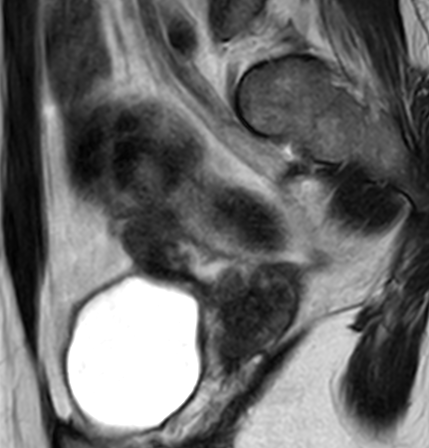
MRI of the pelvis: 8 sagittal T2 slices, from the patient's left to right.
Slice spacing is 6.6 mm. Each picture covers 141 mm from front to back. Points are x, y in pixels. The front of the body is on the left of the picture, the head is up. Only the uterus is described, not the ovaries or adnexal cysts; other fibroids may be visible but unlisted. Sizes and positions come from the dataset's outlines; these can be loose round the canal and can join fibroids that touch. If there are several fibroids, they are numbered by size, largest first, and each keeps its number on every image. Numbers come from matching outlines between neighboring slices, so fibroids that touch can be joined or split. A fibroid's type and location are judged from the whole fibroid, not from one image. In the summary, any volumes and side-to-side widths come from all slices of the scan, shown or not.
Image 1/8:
The slice passes through the left lateral part of the uterus, away from the endometrium.
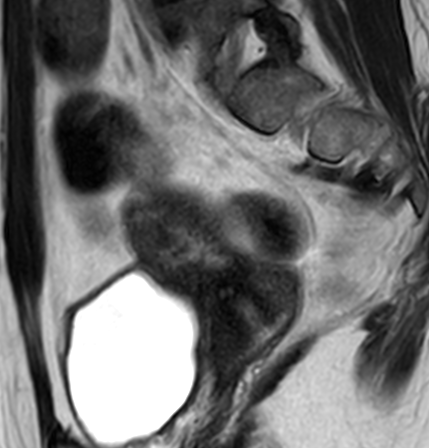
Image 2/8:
The slice passes through the cervix and its canal but beside the endometrium.
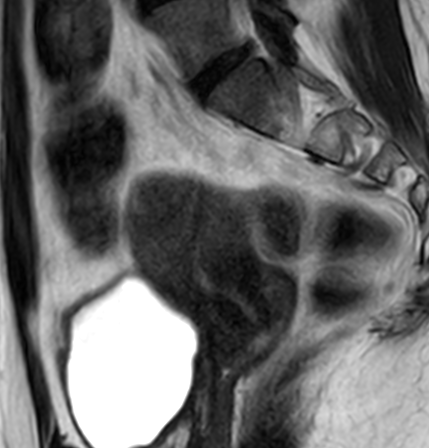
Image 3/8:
The slice passes through the cervix and its canal but beside the endometrium.
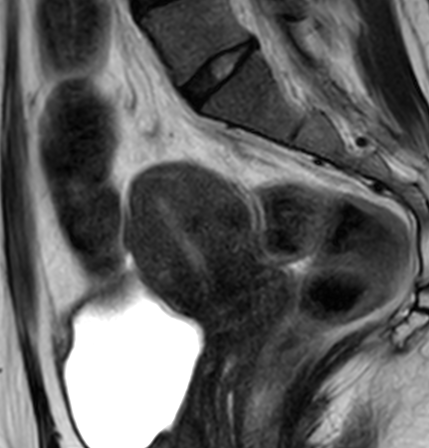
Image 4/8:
The slice passes through the body of the uterus and its endometrium. This slice shows at least two leiomyomas. Leiomyoma 1 at (230, 214): 12 x 9 mm, intramural, in the posterior body. Leiomyoma 3 at (196, 220): 8 x 5 mm.
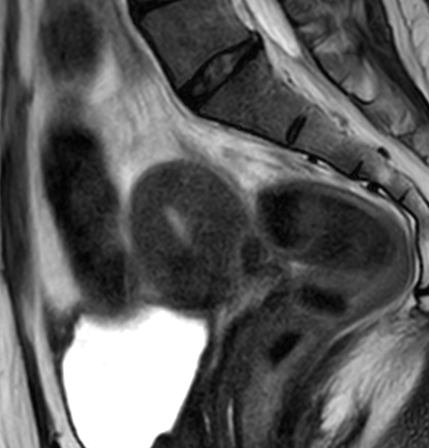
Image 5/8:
This image runs through the body of the uterus and its endometrium. One leiomyoma is recorded on this image. Leiomyoma 2 at (253, 253): 12 x 9 mm, T2 hypointense to the myometrium.
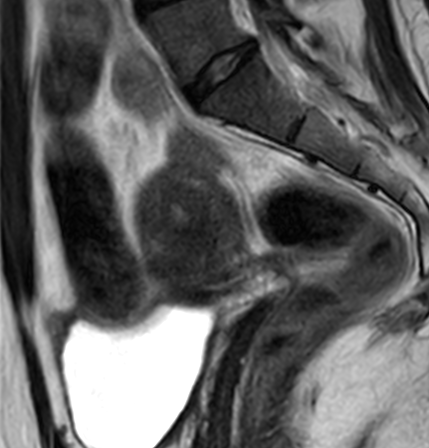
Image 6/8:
The slice passes through the edge of the endometrial canal.
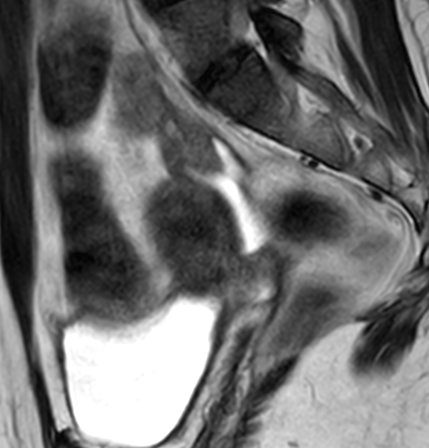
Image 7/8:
This image runs through the right lateral part of the uterus.
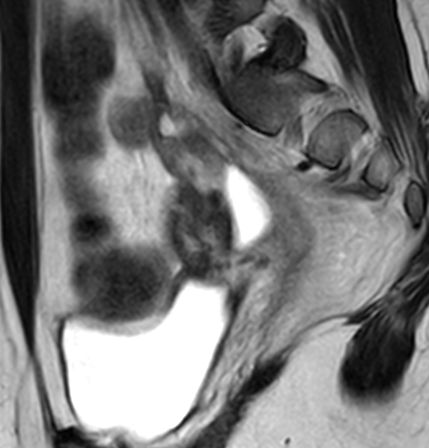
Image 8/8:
Level: through the right lateral part of the uterus.
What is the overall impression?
The uterus lies anteverted. At least three leiomyomas are recorded. Leiomyoma 1, the largest (image 4): 12 x 9 mm, intramural, in the posterior body. Leiomyoma 2 (image 5): 12 x 9 mm, T2 hypointense to the myometrium. Leiomyoma 3 (image 4): 8 x 5 mm.